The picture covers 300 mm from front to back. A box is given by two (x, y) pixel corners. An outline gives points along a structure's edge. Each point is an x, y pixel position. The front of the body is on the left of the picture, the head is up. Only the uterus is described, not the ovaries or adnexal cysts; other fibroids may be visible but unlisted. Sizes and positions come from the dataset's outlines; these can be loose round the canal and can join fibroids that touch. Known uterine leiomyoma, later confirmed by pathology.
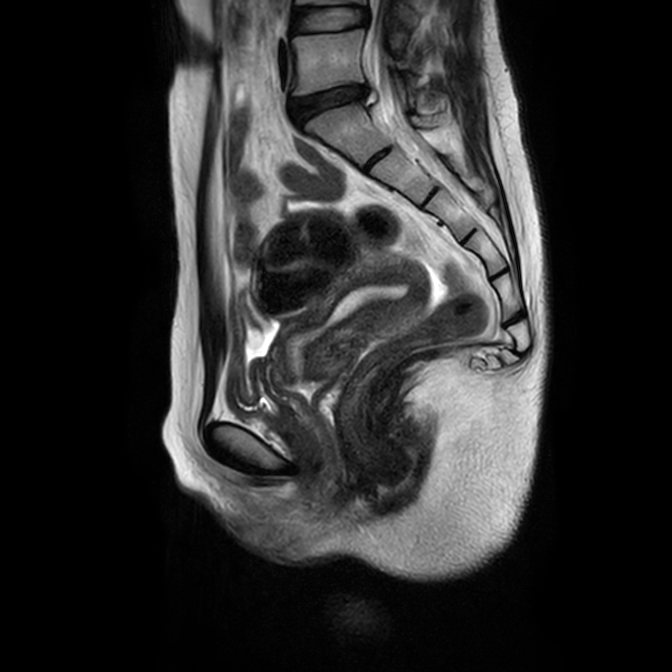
MRI of the female pelvis, sagittal T2-weighted image, full field of view.
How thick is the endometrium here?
Endometrial thickness is about 7 mm here.
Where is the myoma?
Box (251, 212)-(357, 316).
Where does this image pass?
Level: through the endometrial and endocervical canals.
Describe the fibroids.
A subserosal myoma off the anterior body measures 55 x 39 mm. It is mostly exophytic. It is T2 hypointense to the myometrium.